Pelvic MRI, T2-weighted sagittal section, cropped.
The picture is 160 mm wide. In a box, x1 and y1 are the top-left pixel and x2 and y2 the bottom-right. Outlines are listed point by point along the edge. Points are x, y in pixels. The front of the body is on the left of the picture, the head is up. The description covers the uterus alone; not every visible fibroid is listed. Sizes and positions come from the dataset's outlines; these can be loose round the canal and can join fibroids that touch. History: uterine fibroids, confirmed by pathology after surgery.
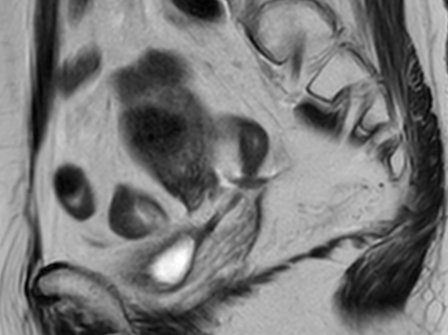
This image runs through the lateral part of the uterus. There is a 22 x 17 mm leiomyoma. On T2 it is hypointense relative to the myometrium.
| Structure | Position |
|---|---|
| uterus | box x1=121 y1=85 x2=217 y2=205 |
| leiomyoma | box x1=128 y1=107 x2=184 y2=155 |